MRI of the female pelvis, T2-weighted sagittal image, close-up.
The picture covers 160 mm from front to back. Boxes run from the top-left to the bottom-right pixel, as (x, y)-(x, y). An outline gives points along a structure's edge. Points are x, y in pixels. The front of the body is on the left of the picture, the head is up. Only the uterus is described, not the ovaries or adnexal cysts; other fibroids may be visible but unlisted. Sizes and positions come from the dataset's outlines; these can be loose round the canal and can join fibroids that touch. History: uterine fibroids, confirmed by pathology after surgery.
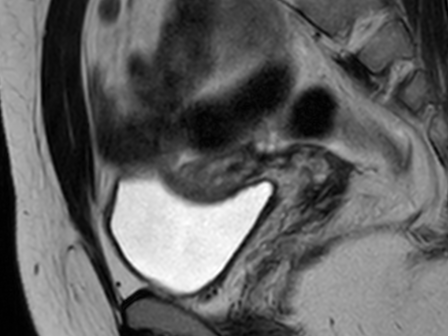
This image runs through the lateral part of the uterus, away from the endometrium.
Positions:
- Uterus with any fibroids: outline (240, 145) (246, 148) (256, 168) (229, 193) (214, 200) (194, 200) (166, 182) (170, 170)